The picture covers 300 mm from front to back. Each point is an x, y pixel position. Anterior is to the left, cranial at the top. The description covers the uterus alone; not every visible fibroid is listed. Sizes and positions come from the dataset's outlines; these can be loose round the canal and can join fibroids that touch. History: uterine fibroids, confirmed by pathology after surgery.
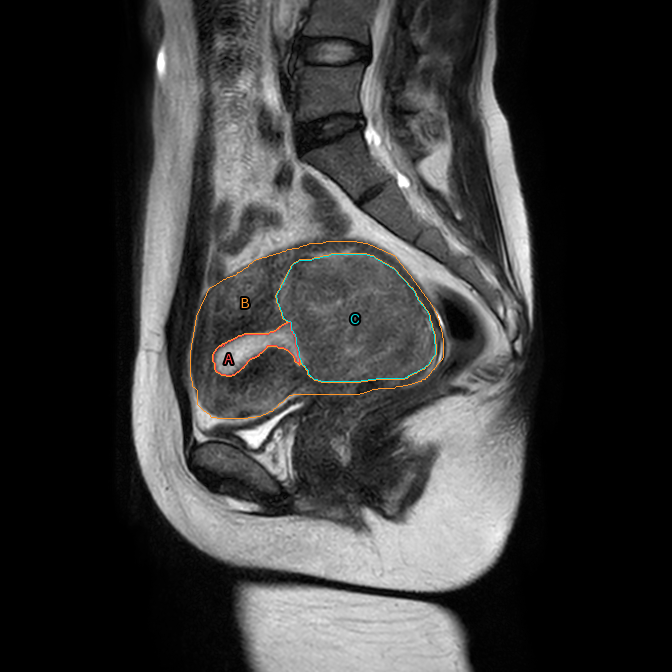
MRI of the female pelvis, sagittal T2 slice, with lettered outlines.
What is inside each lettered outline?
A: uterine canal
B: myometrium
C: myoma
The plane lies through the uterine canal. There is a 7.6 x 6.1 cm myoma.